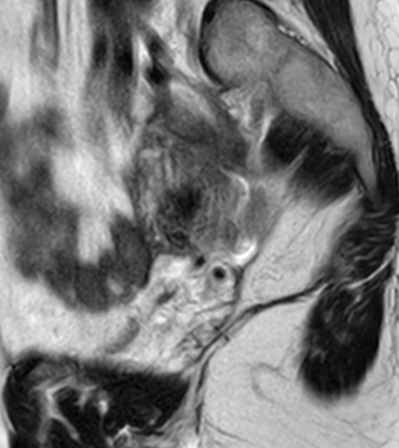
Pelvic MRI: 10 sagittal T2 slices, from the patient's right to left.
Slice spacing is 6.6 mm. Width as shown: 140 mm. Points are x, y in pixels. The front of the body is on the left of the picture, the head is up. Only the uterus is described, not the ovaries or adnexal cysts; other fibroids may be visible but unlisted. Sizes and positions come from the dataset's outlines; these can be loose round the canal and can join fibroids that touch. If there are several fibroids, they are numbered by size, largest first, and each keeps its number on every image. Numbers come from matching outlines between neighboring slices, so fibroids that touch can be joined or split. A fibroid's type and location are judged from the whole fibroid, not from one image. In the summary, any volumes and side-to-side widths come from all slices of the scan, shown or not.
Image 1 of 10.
The slice passes through the right lateral part of the uterus, away from the endometrium. This slice shows at least two leiomyomas. Leiomyoma 3 at (184, 201): 1.5 x 1.4 cm, intramural, in the right lateral uterine body, T2 hypointense to the myometrium. Leiomyoma 17 at (180, 238): 1.0 x 0.7 cm, intramural, in the right lateral uterine body.
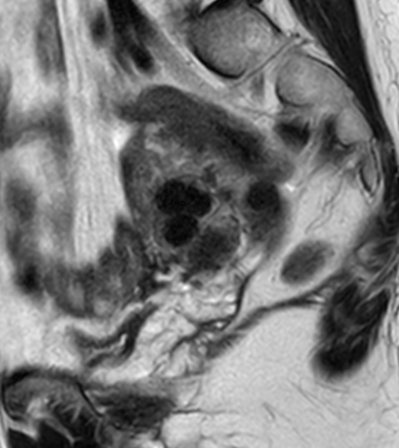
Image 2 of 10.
The plane lies through the right lateral part of the uterus, away from the endometrium. At least three leiomyomas are seen. Leiomyoma 2 at (261, 194): 1.2 x 1.1 cm, in the posterior uterine body. Leiomyoma 3 at (182, 203): 2.4 x 2.1 cm, intramural, in the right lateral uterine body. Leiomyoma 5 at (218, 241): 2.2 x 1.4 cm, intramural. All are hypointense to the myometrium on T2.
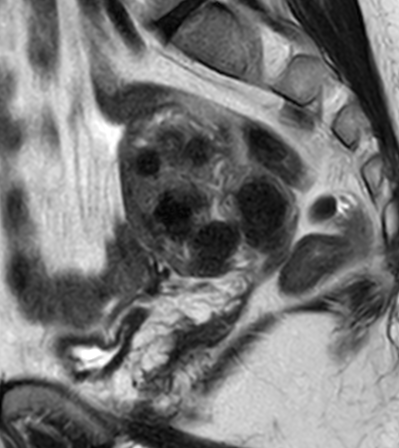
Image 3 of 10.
The plane lies through the edge of the endometrial canal. This slice shows at least five leiomyomas. Leiomyoma 2 at (264, 211): 2.7 x 2.0 cm, intramural, in the posterior uterine body. Leiomyoma 3 at (177, 210): 2.0 x 1.8 cm, intramural, in the right lateral uterine body. Leiomyoma 5 at (210, 248): 2.2 x 1.7 cm, intramural. Leiomyoma 10 at (199, 149): 1.2 x 1.1 cm, intramural, in the posterior fundus. Leiomyoma 12 at (148, 162): 1.1 x 0.9 cm, intramural, in the anterior fundus. All are hypointense to the myometrium on T2.
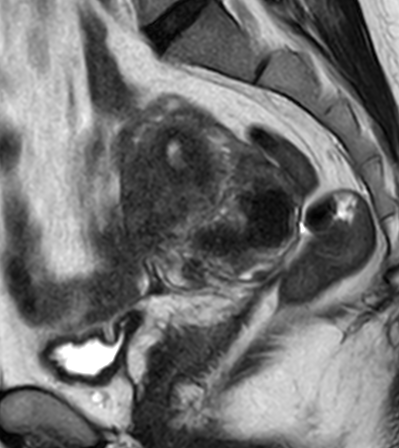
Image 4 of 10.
The slice passes through the endometrial canal. This slice shows at least three leiomyomas. Leiomyoma 2 at (271, 214): 2.4 x 2.3 cm, intramural, in the posterior uterine body, T2 hypointense to the myometrium. Leiomyoma 5 at (217, 238): 1.7 x 1.2 cm, intramural, T2 hypointense to the myometrium. Leiomyoma 14 at (194, 268): 9 x 8 mm, intramural.
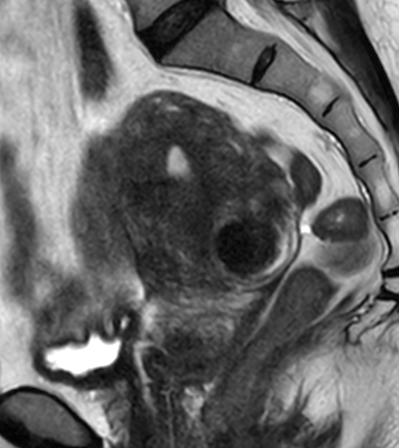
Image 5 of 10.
This image runs through the endometrial canal. Three leiomyomas are recorded on this image. Leiomyoma 1 at (245, 245): 2.3 x 2.1 cm, low in the posterior body, near the isthmus, T2 hypointense to the myometrium. Leiomyoma 4 at (145, 203): 2.2 x 1.8 cm, intramural, in the anterior uterine body. Leiomyoma 6 at (162, 272): 2.0 x 1.7 cm, intramural/subserosal, in the anterior body just above the isthmus.
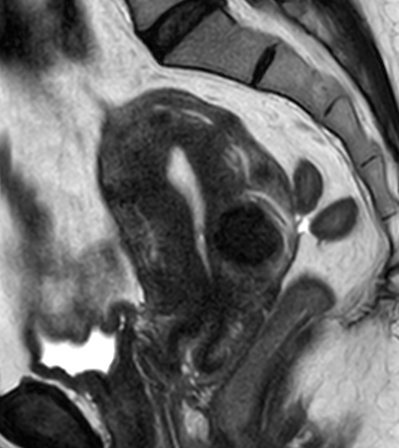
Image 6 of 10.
The slice passes through the endometrial and endocervical canals. Four leiomyomas are recorded on this image. Leiomyoma 1 at (247, 237): 2.5 x 2.3 cm, in the posterior body just above the isthmus, T2 hypointense to the myometrium. Leiomyoma 4 at (132, 190): 1.7 x 1.1 cm, intramural, in the anterior uterine body. Leiomyoma 6 at (166, 289): 1.8 x 1.7 cm, intramural/subserosal, low in the anterior body, near the isthmus. Leiomyoma 19 at (160, 118): 7 x 5 mm, intramural, at the fundus. A 4 mm nabothian cyst is seen.
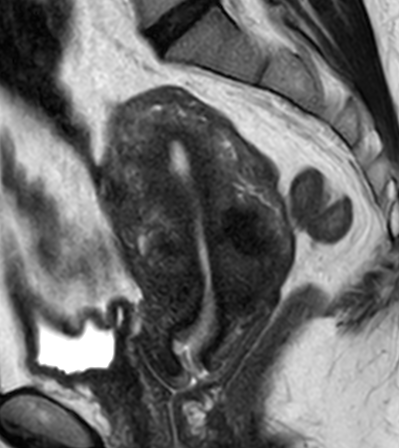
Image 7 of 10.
This image runs along the endocervical canal and up the endometrial canal. Three leiomyomas are recorded on this image. Leiomyoma 1 at (248, 234): 2.5 x 1.5 cm, in the posterior body just above the isthmus, T2 hypointense to the myometrium. Leiomyoma 4 at (116, 192): 1.0 x 0.8 cm, in the anterior uterine body. Leiomyoma 8 at (172, 250): 9 x 6 mm, low in the anterior body, near the isthmus.
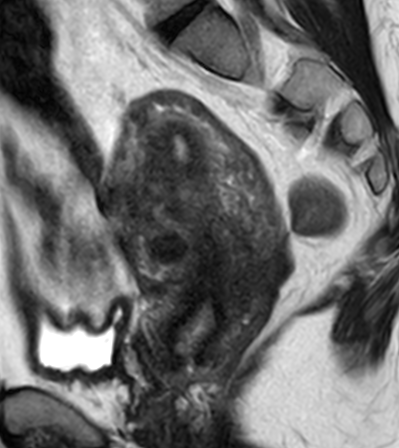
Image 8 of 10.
This image runs along the endocervical canal and up the endometrial canal. This slice shows at least three leiomyomas. Leiomyoma 4 at (124, 199): 1.4 x 1.3 cm, intramural, in the anterior uterine body. Leiomyoma 8 at (170, 247): 1.5 x 1.2 cm, intramural, low in the anterior body, near the isthmus, T2 hypointense to the myometrium. Leiomyoma 13 at (145, 114): 1.0 x 0.8 cm, intramural, at the fundus, T2 isointense to the myometrium.
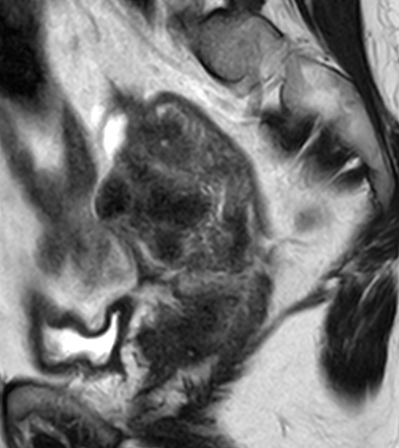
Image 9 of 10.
The slice passes through the myometrium, at the margin of the endometrial canal. Eight leiomyomas are recorded on this image. Leiomyoma 4 at (114, 200): 1.6 x 1.2 cm, intramural, in the anterior body. Leiomyoma 7 at (162, 207): 2.1 x 1.6 cm, intramural, in the anterior body, T2 hypointense to the myometrium. Leiomyoma 8 at (166, 241): 1.2 x 0.9 cm, intramural, low in the anterior body, near the isthmus, T2 hypointense to the myometrium. Leiomyoma 11 at (218, 155): 1.2 x 1.1 cm, intramural, in the posterior body just below the fundus, T2 isointense to the myometrium. Leiomyoma 15 at (142, 172): 10 x 8 mm, intramural, at the anterior fundus. Leiomyoma 16 at (152, 129): 10 x 7 mm, intramural, in the fundus. Leiomyoma 18 at (172, 118): 9 x 7 mm, intramural, in the posterior fundus. Leiomyoma 20 at (138, 153): 7 x 6 mm, intramural, in the anterior fundus.
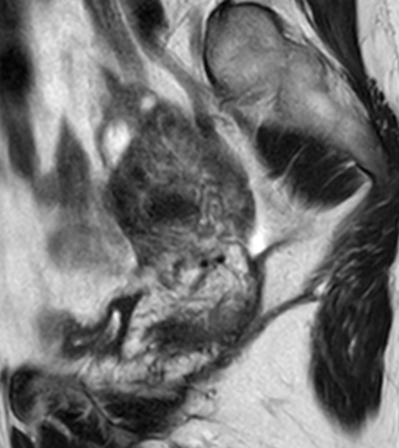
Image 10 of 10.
This image runs through the left lateral part of the uterus. Three leiomyomas are recorded on this image. Leiomyoma 7 at (162, 207): 1.9 x 1.1 cm, intramural, in the anterior body, T2 hypointense to the myometrium. Leiomyoma 9 at (132, 223): 1.9 x 1.0 cm, intramural, in the anterior uterine body, T2 hypointense to the myometrium. Leiomyoma 15 at (142, 177): 7 x 5 mm, intramural, in the anterior fundus.
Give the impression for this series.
With any fibroids the uterus measures about 10.3 x 6.5 x 6.6 cm (two sagittal diameters x width) and 220 mL. 20 leiomyomas are numbered. Leiomyoma 1, the largest (image 6): 2.5 x 2.3 cm, low in the posterior body, near the isthmus, T2 hypointense to the myometrium. Leiomyoma 2 (image 3): 2.7 x 2.0 cm, intramural, in the posterior uterine body, T2 hypointense to the myometrium. Leiomyoma 3 (image 2): 2.4 x 2.1 cm, intramural, in the right lateral body, T2 hypointense to the myometrium. The leiomyomas together take up about 37 mL. One nabothian cyst of 4 mm.